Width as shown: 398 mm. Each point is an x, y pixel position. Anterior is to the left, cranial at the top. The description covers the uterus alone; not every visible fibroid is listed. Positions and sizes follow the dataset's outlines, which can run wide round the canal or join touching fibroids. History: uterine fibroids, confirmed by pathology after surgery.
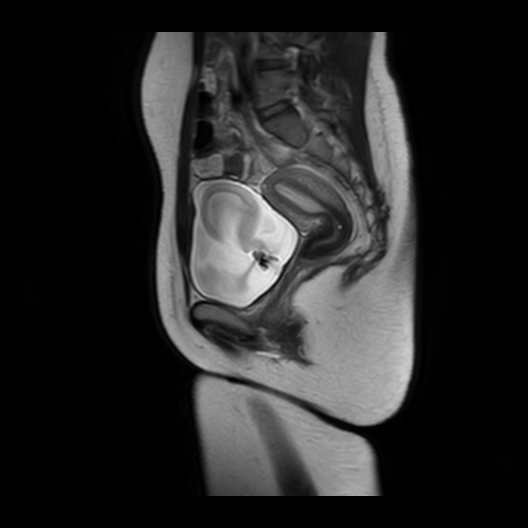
MRI of the female pelvis, sagittal T2-weighted image, whole slice.
The slice passes through the endometrial and endocervical canals. Anteverted uterus. In this plane the uterus measures 7.9 x 5.3 cm. Endometrial thickness is about 9 mm here. A 4 mm nabothian cyst is seen.
Structures:
- Myometrium: (320, 226)
- Endometrial canal: (298, 198)
- Nabothian cyst: (339, 226)